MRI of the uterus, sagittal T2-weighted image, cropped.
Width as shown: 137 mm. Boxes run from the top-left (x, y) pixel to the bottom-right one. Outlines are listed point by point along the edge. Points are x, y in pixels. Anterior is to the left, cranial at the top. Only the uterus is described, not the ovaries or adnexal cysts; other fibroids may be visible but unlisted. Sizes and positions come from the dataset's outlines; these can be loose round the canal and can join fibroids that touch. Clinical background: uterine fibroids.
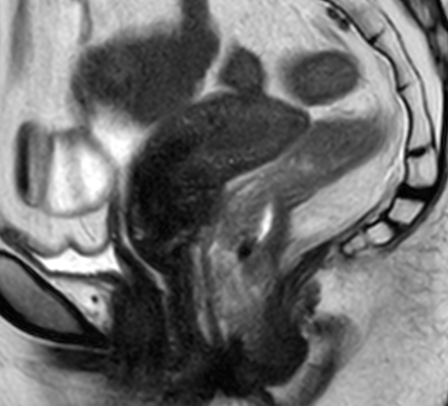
The slice passes through the myometrium beside the endometrial canal.
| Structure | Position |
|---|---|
| whole uterus | box (126, 91) to (309, 262) |